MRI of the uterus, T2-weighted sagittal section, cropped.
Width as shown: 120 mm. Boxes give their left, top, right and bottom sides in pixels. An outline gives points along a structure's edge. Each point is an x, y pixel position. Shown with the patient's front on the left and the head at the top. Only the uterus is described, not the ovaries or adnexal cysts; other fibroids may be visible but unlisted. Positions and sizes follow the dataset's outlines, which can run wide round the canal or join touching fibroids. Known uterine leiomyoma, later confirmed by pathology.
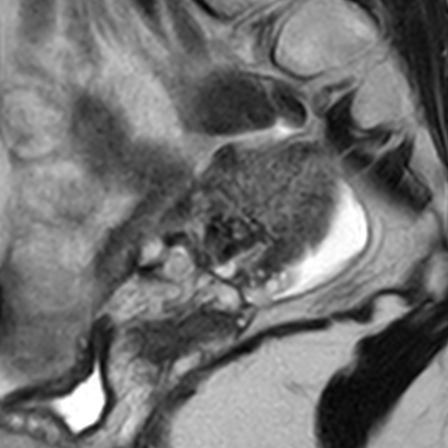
This image runs through the lateral part of the uterus.
The whole uterus lies at box left=177, top=140, right=339, bottom=271.